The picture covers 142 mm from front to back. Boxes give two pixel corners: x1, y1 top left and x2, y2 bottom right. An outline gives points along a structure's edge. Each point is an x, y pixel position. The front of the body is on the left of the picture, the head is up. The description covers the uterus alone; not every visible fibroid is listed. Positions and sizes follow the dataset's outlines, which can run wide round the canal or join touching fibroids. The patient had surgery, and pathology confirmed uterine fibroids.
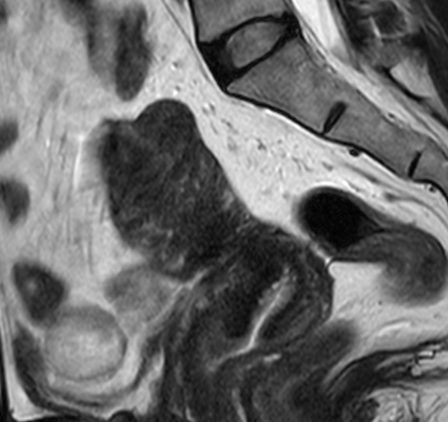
MRI of the pelvis, sagittal T2 slice, magnified view.
Findings: This image runs through the endocervical canal, with the endometrium out of plane. An intramural/subserosal fibroid at (167, 126) measures 20 x 18 mm. It bulges the serosal contour. It is about isointense to the myometrium on T2.
Impression: Intramural/subserosal uterine fibroid, 20 x 18 mm in this plane.